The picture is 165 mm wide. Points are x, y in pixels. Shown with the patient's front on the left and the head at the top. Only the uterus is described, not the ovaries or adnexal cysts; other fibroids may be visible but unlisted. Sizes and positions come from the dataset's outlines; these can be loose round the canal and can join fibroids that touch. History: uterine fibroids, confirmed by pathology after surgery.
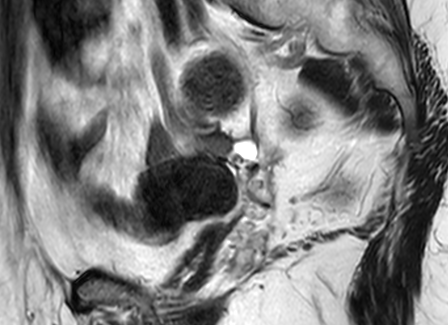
MRI of the uterus, T2-weighted sagittal image.
This image runs through the lateral part of the uterus, away from the endometrium.
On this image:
- Myometrium: (168, 194)